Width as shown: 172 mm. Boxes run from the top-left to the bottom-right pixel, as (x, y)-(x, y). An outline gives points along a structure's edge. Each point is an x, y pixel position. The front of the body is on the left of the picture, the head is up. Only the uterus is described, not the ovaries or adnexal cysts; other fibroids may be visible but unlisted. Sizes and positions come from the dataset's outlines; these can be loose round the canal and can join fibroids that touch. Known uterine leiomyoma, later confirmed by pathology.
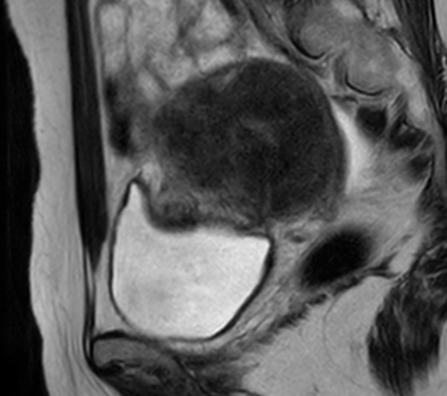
MRI of the pelvis, T2-weighted sagittal image, cropped.
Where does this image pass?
This image runs through the lateral part of the uterus, away from the endometrium.
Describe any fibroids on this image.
There is a 71 x 54 mm leiomyoma. It is hypointense to the myometrium on T2.
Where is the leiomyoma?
Box (156, 66)-(332, 213).